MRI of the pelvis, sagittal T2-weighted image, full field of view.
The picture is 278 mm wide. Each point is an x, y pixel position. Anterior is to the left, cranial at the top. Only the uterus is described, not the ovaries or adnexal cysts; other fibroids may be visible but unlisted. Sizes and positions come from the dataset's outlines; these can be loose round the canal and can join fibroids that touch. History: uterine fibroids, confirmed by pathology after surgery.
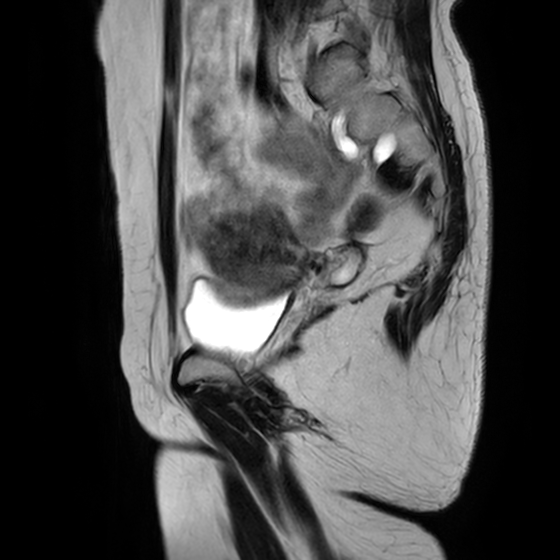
Level: through the lateral part of the uterus.
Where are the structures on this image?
The myometrium lies at (255, 246).